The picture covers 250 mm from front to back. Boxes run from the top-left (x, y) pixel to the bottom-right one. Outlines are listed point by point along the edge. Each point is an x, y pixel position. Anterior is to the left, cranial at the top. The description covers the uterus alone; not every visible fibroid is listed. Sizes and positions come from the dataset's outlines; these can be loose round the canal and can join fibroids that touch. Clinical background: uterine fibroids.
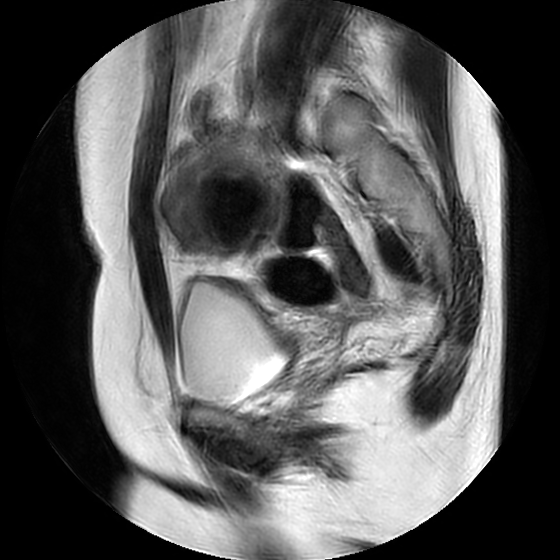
MRI of the female pelvis, T2-weighted sagittal image.
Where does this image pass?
The plane lies through the lateral part of the uterus, away from the endometrium.
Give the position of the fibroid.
Box (199, 165) to (270, 246).
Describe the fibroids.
A 37 x 32 mm intramural fibroid is seen. It is hypointense to the myometrium on T2.